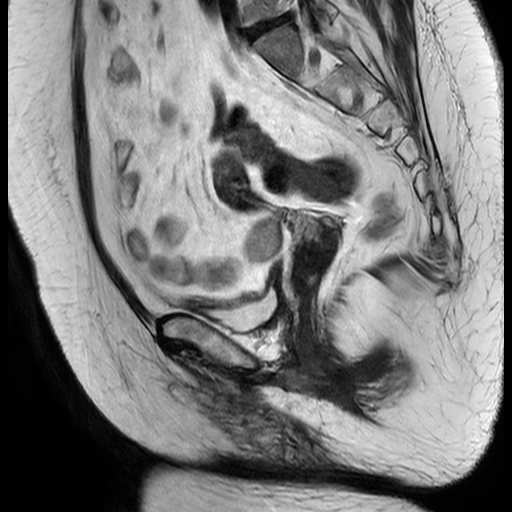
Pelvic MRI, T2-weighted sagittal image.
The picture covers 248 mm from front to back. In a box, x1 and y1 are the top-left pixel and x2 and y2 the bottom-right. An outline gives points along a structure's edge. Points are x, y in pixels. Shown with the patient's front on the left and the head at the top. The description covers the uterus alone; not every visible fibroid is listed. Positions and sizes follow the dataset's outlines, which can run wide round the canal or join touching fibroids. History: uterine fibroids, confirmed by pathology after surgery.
The slice passes through the cervix and its canal but beside the endometrium.
Structures:
- Whole uterus (part 1): outline 328,227 338,235 334,256 324,271 318,291 301,298 290,285 295,245 301,239 317,239
- Whole uterus (part 2): outline 227,156 244,167 252,192 265,200 264,206 235,210 218,196 213,180 214,161 219,157
- Endocervical canal: box x1=308 y1=275 x2=315 y2=284